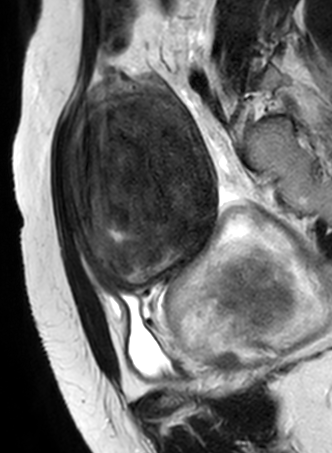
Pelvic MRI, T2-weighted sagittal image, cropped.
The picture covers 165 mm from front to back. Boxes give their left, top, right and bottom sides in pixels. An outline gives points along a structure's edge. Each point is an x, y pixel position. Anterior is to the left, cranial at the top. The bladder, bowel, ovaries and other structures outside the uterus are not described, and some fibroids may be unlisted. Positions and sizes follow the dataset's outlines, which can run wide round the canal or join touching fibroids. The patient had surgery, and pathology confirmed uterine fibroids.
The plane lies through the lateral part of the uterus. A 94 x 78 mm intramural/subserosal myoma is seen. It lies mostly within the myometrium and has a subserosal part. It is T2 hypointense to the myometrium.
The uterus lies at outline (119, 74) (170, 89) (193, 119) (217, 176) (218, 212) (209, 234) (175, 270) (141, 289) (119, 287) (93, 268) (81, 247) (68, 198) (72, 124) (87, 93).
The myoma lies at outline (141, 96) (167, 98) (185, 113) (215, 188) (218, 212) (211, 231) (197, 246) (151, 279) (135, 283) (99, 263) (91, 250) (79, 225) (68, 145) (85, 111) (108, 100).